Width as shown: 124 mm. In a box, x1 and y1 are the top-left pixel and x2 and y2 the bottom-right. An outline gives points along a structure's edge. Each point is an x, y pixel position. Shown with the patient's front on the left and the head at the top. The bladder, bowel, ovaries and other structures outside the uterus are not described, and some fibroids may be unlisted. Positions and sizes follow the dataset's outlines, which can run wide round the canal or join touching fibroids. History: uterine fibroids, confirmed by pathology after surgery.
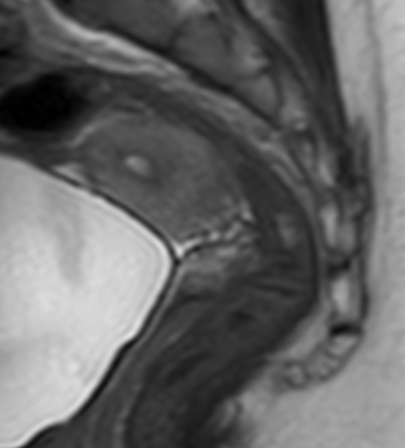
MRI of the uterus, T2-weighted sagittal image.
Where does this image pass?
Level: through the myometrium, at the margin of the endometrial canal.
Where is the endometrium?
Box x1=126 y1=155 x2=147 y2=174.